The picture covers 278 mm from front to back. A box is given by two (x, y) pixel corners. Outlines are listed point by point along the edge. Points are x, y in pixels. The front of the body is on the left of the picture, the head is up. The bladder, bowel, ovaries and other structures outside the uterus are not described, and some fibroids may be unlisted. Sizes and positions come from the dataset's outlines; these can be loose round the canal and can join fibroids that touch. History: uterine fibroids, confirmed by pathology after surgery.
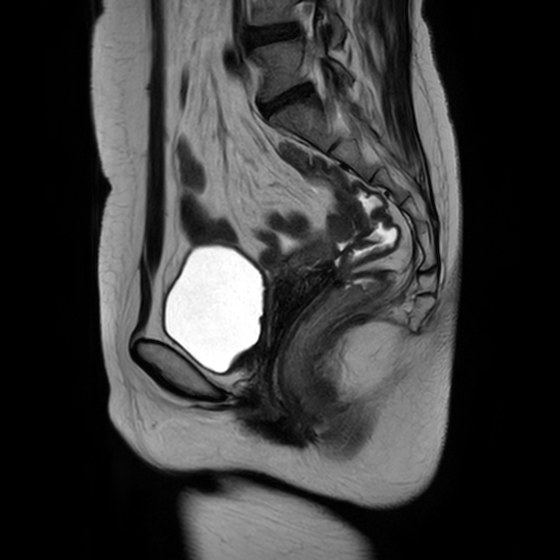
MRI of the pelvis, sagittal T2 slice, whole slice.
The plane lies through the lateral part of the uterus.
On this image:
- Whole uterus: outline (321, 239) (336, 245) (336, 257) (304, 278) (300, 299) (287, 317) (281, 319) (279, 282) (284, 270) (284, 261) (289, 255)